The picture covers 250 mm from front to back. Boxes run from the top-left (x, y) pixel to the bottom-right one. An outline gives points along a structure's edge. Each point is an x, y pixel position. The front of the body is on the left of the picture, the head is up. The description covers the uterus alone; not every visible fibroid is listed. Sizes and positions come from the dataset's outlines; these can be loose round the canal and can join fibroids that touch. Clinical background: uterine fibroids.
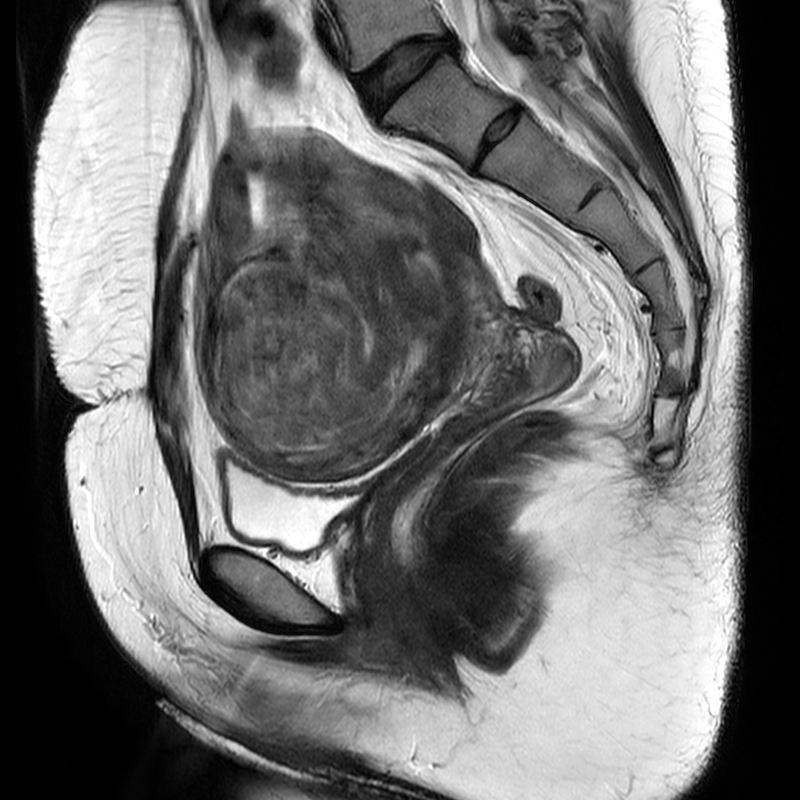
Pelvic MRI, sagittal T2 slice, full field of view.
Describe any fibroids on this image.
A fibroid in the anterior uterine body measures 8.3 x 6.9 cm. It is about isointense to the myometrium on T2.
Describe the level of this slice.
The slice passes through the body of the uterus and its endometrium.
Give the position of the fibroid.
Box (211, 221) to (445, 464).
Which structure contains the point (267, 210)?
Endometrial canal.